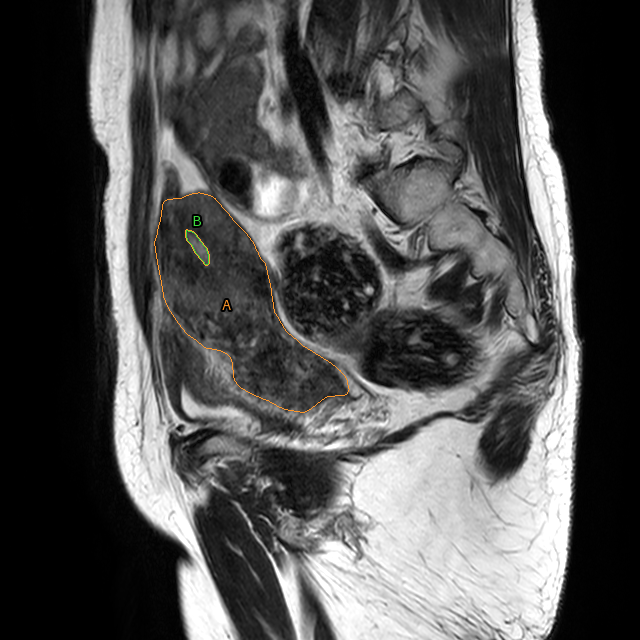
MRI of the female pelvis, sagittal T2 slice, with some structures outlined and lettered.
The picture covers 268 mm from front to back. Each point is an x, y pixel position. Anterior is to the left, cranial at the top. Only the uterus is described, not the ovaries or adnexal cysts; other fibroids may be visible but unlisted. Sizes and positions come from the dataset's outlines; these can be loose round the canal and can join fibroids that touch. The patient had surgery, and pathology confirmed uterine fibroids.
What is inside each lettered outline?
A: myometrium
B: endometrial canal
Level: through the body of the uterus and its endometrium.